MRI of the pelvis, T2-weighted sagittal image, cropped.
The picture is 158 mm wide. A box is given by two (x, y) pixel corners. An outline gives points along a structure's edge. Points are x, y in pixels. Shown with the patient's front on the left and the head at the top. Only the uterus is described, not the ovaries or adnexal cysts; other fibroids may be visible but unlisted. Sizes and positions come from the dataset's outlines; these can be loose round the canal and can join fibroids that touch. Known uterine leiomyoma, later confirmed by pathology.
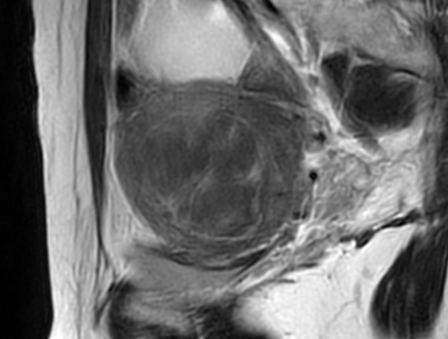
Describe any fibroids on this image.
There is a 5.1 x 4.4 cm leiomyoma. It is about isointense to the myometrium on T2.
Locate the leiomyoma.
Box (142, 114)-(274, 238).
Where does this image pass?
The slice passes through the lateral part of the uterus, away from the endometrium.